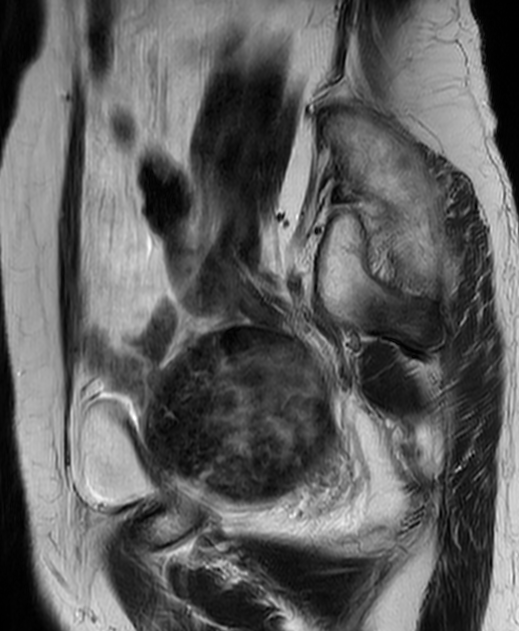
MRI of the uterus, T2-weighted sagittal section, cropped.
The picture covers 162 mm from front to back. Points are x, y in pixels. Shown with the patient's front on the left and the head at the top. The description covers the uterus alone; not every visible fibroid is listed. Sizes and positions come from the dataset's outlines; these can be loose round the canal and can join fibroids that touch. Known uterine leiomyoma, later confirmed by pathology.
Findings: The slice passes through a fibroid, away from the endometrium. There is a 6.6 x 5.9 cm fibroid. It has heterogeneous T2 signal.
Impression: Uterine fibroid, 6.6 x 5.9 cm in this plane.